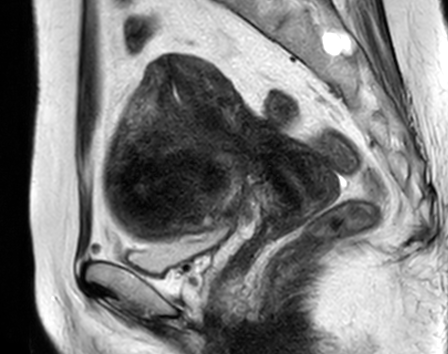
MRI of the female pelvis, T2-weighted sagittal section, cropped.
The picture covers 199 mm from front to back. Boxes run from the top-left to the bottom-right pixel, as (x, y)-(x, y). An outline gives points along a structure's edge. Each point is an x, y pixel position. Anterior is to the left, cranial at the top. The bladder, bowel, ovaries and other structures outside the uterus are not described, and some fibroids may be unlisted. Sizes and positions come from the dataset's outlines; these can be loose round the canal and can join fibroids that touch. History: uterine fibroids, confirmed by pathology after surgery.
Level: through the endocervical canal and the edge of the endometrial canal. At least two myomas are seen. Myoma 1: 5.8 x 4.1 cm, heterogeneous T2 signal. Myoma 2: 7 x 6 mm, intramural.
The whole uterus lies at box (103, 53)-(334, 240).
Endocervical canal: outline (283, 171) (291, 173) (301, 180) (306, 195) (310, 202) (309, 208) (304, 206) (303, 198) (299, 188).
The endometrial canal occupies outline (174, 82) (175, 90) (177, 93) (177, 95) (179, 100) (178, 100) (176, 97) (175, 93) (174, 92).
Myoma 1 is seen at box (114, 145)-(241, 230).
Myoma 2: box (217, 95)-(231, 107).